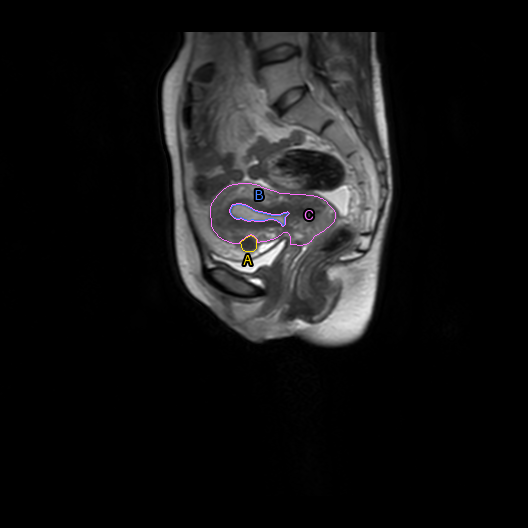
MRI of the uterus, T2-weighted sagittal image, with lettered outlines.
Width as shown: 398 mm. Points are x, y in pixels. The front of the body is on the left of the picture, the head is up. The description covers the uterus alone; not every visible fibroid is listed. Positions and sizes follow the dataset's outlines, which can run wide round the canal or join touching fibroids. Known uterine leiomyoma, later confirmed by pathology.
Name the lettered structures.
A: myoma
B: endometrial canal
C: myometrium
The plane lies through the endometrial canal. A myoma in the anterior uterine body at (249, 244) measures 1.4 x 1.3 cm. It is T2 hypointense to the myometrium.